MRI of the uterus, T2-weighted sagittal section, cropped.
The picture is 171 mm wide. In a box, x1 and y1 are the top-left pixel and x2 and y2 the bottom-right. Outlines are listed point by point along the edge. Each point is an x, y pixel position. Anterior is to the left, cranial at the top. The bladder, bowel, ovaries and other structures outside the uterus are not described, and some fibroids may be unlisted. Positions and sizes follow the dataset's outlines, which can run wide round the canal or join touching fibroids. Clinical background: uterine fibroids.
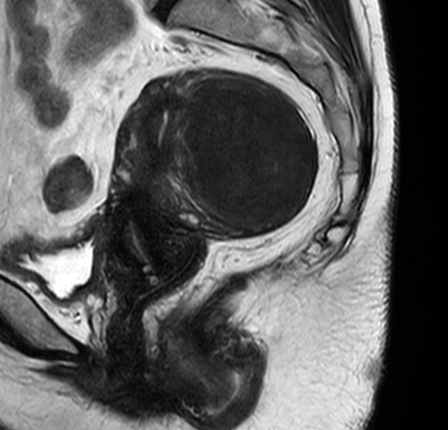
This image runs through the endocervical canal and the edge of the endometrial canal. A 66 x 64 mm fibroid is seen in the posterior uterine body. It has heterogeneous T2 signal. There are nabothian cysts, up to 4 mm.
The uterus is seen at box x1=104 y1=68 x2=319 y2=291.
The endocervical canal is seen at outline 130,222 141,242 142,250 150,260 141,260 132,250 130,244.
The endometrium lies at outline 166,109 165,128 163,133 163,138 160,146 160,130 165,121 165,110.
The fibroid is seen at box x1=155 y1=75 x2=314 y2=236.
Nabothian cyst 1: box x1=150 y1=277 x2=158 y2=283.
Nabothian cyst 2 lies at box x1=143 y1=266 x2=150 y2=270.